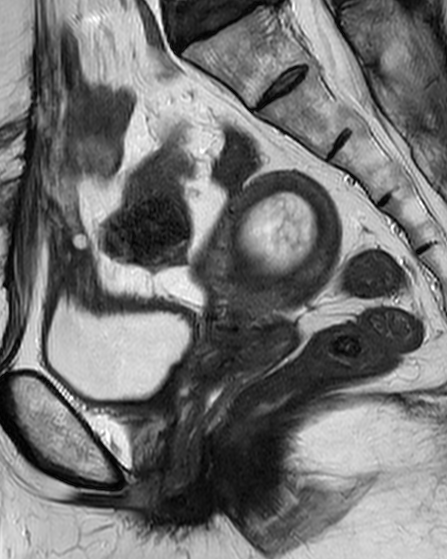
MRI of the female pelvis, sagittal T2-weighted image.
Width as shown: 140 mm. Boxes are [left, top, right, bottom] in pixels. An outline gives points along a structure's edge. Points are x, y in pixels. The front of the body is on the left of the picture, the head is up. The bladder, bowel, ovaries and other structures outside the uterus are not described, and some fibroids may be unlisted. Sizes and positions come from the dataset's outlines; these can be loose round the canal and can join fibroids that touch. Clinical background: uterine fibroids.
Level: through the endometrial canal.
The uterus with any fibroids lies at box [189, 169, 342, 322].
The endometrium occupies box [237, 191, 315, 275].